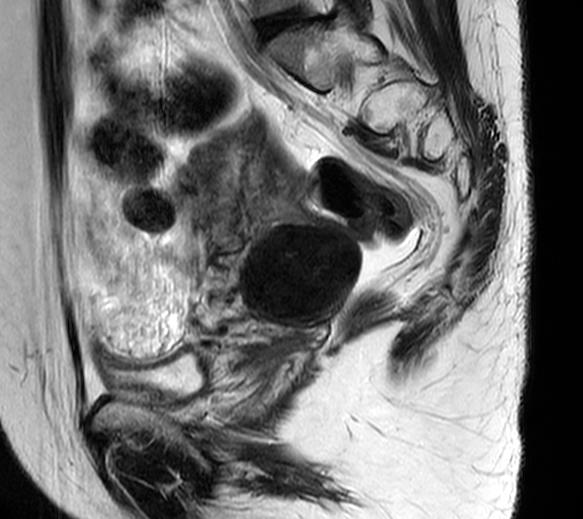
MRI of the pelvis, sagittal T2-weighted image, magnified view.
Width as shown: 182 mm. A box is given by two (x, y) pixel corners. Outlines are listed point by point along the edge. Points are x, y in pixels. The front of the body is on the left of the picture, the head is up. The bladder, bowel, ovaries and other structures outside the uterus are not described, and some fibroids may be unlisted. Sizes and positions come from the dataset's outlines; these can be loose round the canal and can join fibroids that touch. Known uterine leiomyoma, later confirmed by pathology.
The plane lies through the lateral part of the uterus. Two leiomyomas are recorded on this image. Leiomyoma 1: 40 x 35 mm, subserosal, T2 hypointense to the myometrium. Leiomyoma 2: 14 x 10 mm, intramural/subserosal, T2 isointense to the myometrium. Leiomyoma 1 is mostly exophytic.
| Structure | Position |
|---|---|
| uterus with any fibroids | outline (250, 115) (264, 119) (267, 136) (308, 182) (304, 202) (316, 218) (357, 244) (355, 283) (321, 323) (268, 322) (246, 309) (236, 281) (230, 285) (205, 269) (206, 233) (192, 219) (178, 171) (195, 145) |
| leiomyoma 1 | outline (297, 218) (343, 231) (358, 249) (348, 295) (325, 321) (307, 326) (268, 322) (247, 310) (237, 279) (254, 236) |
| leiomyoma 2 | outline (199, 143) (213, 144) (226, 150) (230, 165) (215, 175) (204, 175) (196, 170) (189, 163) (189, 153) |